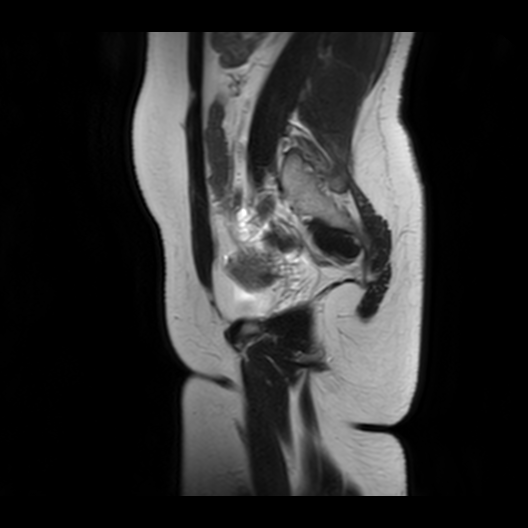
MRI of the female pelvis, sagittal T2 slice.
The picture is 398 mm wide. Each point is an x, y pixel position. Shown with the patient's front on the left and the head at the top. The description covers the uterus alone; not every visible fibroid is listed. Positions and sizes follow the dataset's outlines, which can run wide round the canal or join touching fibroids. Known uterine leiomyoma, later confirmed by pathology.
Level: through the lateral part of the uterus.
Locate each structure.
Myometrium: (252, 270).